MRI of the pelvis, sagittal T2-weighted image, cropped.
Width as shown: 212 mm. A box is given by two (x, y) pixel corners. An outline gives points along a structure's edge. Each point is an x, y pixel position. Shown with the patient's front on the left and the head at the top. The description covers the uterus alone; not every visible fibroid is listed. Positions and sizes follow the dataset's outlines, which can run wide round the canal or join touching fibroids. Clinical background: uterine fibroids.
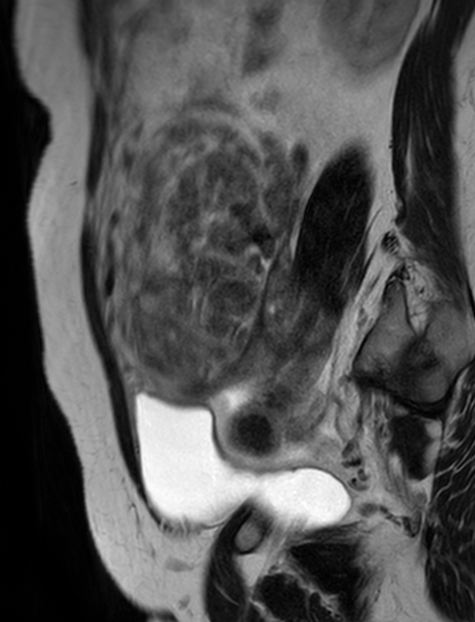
The plane lies through the lateral part of the uterus, away from the endometrium. At least two fibroids are seen. Fibroid 1: 12.9 x 8.7 cm, subserosal, heterogeneous T2 signal. Fibroid 2: 1.9 x 1.6 cm, T2 hypointense to the myometrium.
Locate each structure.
Uterus: box (97, 108)-(335, 457).
Fibroid 1 is seen at outline (178, 108) (226, 110) (260, 130) (290, 170) (294, 192) (286, 242) (274, 261) (244, 350) (221, 377) (185, 395) (139, 371) (117, 349) (102, 315) (98, 286) (97, 194) (108, 156) (130, 126).
Fibroid 2: outline (248, 416) (264, 417) (268, 426) (268, 439) (271, 442) (271, 447) (266, 451) (258, 451) (244, 445) (238, 438) (238, 421).